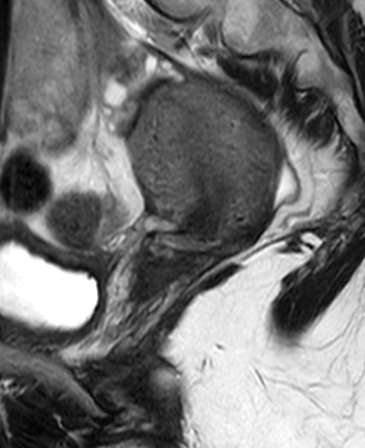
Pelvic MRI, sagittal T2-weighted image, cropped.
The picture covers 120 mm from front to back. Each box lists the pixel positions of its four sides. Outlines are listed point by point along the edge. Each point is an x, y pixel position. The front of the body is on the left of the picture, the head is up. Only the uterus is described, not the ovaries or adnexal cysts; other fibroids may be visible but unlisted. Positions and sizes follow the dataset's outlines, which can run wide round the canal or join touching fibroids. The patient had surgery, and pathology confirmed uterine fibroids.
The plane lies through the myometrium, at the margin of the endometrial canal.
On this image:
- Uterus: outline (180, 75) (227, 84) (283, 140) (268, 215) (254, 240) (229, 255) (170, 258) (146, 234) (145, 198) (127, 137) (143, 96)
- Endometrium: box left=209, top=189, right=211, bottom=198